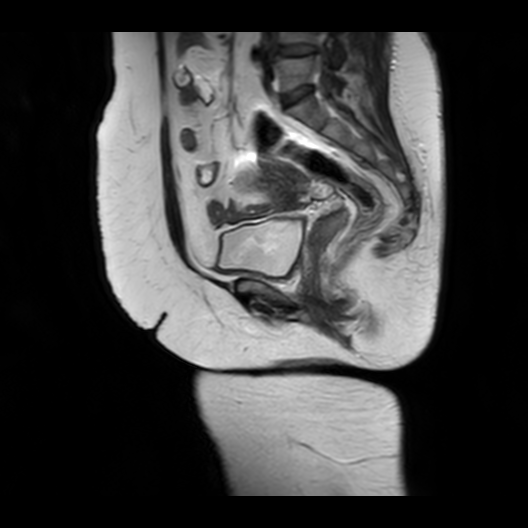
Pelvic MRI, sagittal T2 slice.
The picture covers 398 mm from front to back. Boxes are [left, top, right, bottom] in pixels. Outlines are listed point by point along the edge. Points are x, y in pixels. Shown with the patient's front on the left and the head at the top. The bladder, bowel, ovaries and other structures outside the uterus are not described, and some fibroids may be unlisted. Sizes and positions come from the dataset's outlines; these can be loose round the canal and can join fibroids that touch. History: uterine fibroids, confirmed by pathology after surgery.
Level: through the lateral part of the uterus.
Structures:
- Whole uterus: box [263, 167, 309, 200]